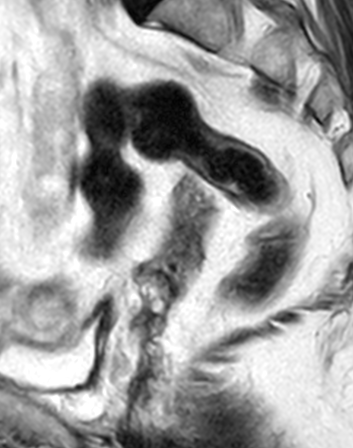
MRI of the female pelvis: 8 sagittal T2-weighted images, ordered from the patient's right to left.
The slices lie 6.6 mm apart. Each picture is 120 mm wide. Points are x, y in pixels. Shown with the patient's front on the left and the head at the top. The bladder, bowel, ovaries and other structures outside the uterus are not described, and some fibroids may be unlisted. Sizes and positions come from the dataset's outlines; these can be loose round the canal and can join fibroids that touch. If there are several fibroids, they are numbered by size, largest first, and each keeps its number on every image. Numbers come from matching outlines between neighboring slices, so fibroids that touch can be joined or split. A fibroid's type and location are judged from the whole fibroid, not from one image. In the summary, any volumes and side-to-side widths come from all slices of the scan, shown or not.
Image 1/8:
The plane lies through the right lateral part of the uterus. Points: myometrium (193, 213).
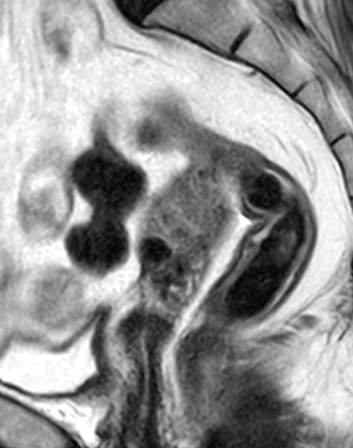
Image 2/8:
The plane lies through the right lateral part of the uterus. At least one fibroid is seen. Fibroid 1: 12 x 11 mm, intramural, low in the right lateral body, near the isthmus, T2 hypointense to the myometrium. Points: myometrium (190, 213), fibroid 1 (154, 250).
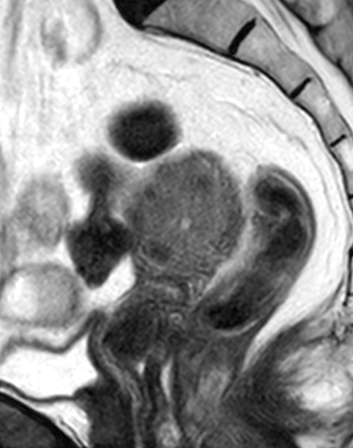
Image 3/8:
Level: through the myometrium, at the margin of the endometrial canal. This slice shows at least three fibroids. Fibroid 1: 10 x 9 mm, intramural, low in the right lateral body, near the isthmus, T2 hypointense to the myometrium. Fibroid 3: 9 x 8 mm, intramural. Fibroid 6: 6 x 3 mm, intramural, in the anterior body. Points: myometrium (159, 298), endometrium (184, 222), fibroid 1 (158, 251), fibroid 3 (200, 184), fibroid 6 (149, 192).
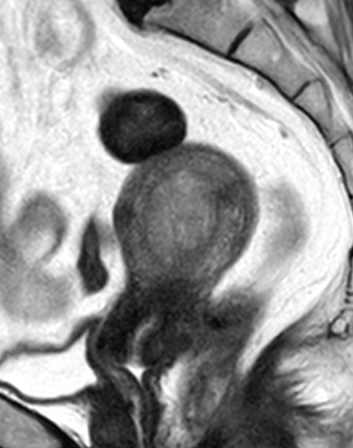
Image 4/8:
This image runs along the endocervical canal and up the endometrial canal. Size of the uterus in this plane: 82 x 49 mm, fibroids included. At least two fibroids are seen. Fibroid 2: 8 x 6 mm, in the posterior body just below the fundus. Fibroid 5: 8 x 8 mm, intramural/subserosal, in the anterior body. Points: myometrium (181, 295), endometrial canal (181, 215), endocervical canal (137, 336), fibroid 2 (224, 196), fibroid 5 (123, 213).
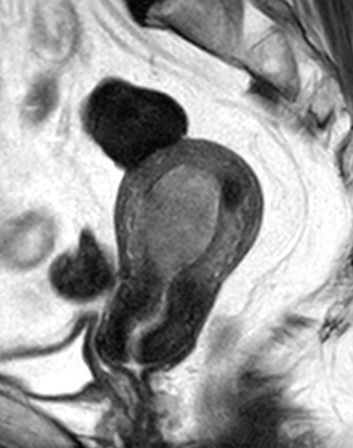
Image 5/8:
The plane lies along the endocervical canal and up the endometrial canal. Size of the uterus in this plane: 82 x 50 mm, fibroids included. One fibroid is recorded on this image. Fibroid 2: 13 x 7 mm, high in the posterior body, near the fundus, T2 hypointense to the myometrium. Points: myometrium (190, 297), endometrium (180, 213), fibroid 2 (232, 190).
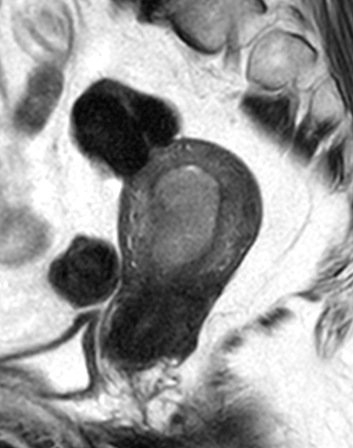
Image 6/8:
The plane lies along the endocervical canal and up the endometrial canal. Points: myometrium (187, 295), endometrium (184, 200), endocervical canal (149, 314).
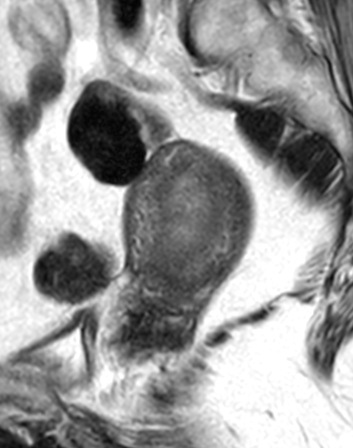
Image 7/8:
This image runs through the body of the uterus and its endometrium. Points: myometrium (162, 294), endometrium (190, 205).
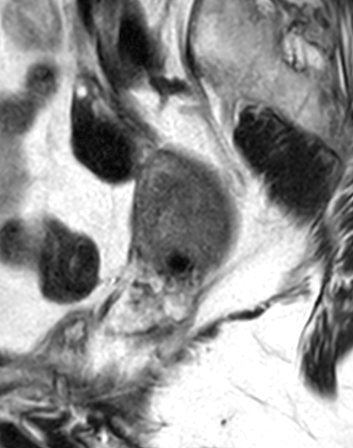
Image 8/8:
The slice passes through the left lateral part of the uterus. At least one fibroid is seen. Fibroid 4: 9 x 7 mm, intramural, in the left lateral body just above the isthmus. Points: myometrium (181, 203), fibroid 4 (177, 262).
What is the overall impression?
- Uterine size with any fibroids: about 82 x 50 x 53 mm, 110 mL.
- There are at least six fibroids.
- Fibroid 1, the largest (image 2): 12 x 11 mm, intramural, in the right lateral body just above the isthmus, T2 hypointense to the myometrium.
- Fibroid 2 (image 5): 13 x 7 mm, in the posterior body just below the fundus, T2 hypointense to the myometrium.
- Fibroid 3 (image 3): 9 x 8 mm, intramural.